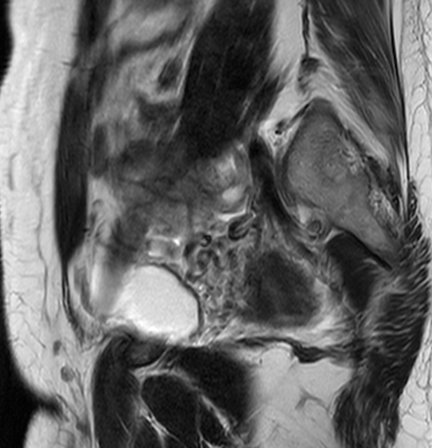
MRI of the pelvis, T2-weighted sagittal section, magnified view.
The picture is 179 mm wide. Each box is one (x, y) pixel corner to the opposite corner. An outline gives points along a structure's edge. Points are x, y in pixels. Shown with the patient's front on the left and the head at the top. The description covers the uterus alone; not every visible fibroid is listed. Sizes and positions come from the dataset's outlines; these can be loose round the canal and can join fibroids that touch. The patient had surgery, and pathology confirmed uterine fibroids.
Level: through the cervix.
The cervix lies at outline 263,251 274,251 286,257 309,279 314,293 313,307 309,313 296,318 268,320 259,318 254,311 250,304 249,275 254,261.
The endocervical canal occupies outline 268,277 271,278 286,299 288,307 285,319 276,319 275,306 267,283.